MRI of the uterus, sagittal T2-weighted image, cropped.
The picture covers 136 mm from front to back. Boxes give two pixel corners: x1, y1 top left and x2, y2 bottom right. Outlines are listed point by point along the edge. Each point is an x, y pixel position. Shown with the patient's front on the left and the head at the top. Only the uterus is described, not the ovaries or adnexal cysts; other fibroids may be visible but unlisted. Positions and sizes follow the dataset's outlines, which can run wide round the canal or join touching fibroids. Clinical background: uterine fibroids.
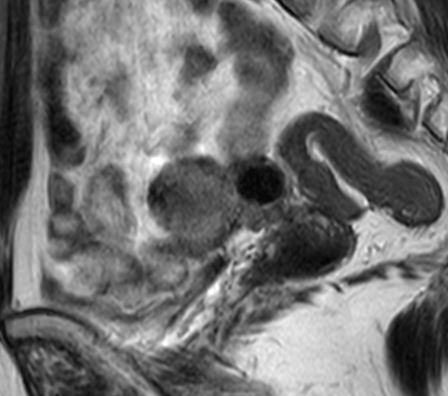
This image runs through the myometrium, with the endometrium out of plane. Two myomas are recorded on this image. Myoma 1 at (259, 184): 14 x 13 mm, intramural, T2 hypointense to the myometrium. Myoma 2 at (155, 200): 11 x 6 mm, intramural/subserosal.